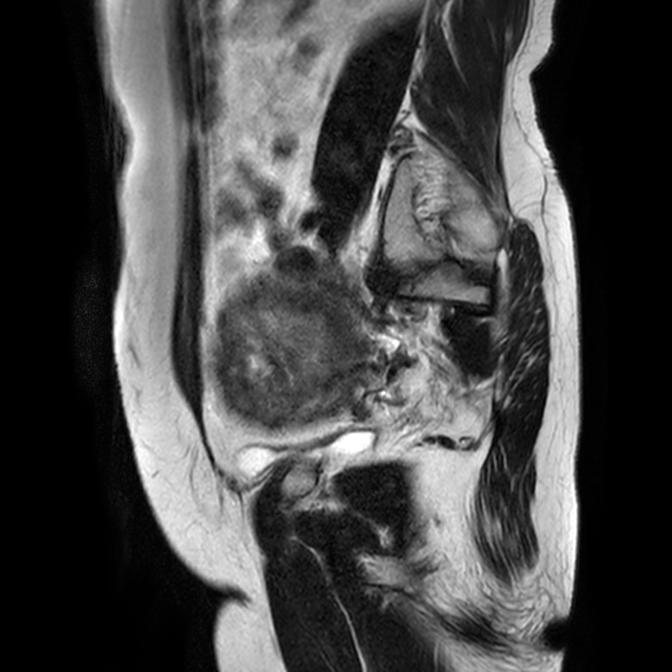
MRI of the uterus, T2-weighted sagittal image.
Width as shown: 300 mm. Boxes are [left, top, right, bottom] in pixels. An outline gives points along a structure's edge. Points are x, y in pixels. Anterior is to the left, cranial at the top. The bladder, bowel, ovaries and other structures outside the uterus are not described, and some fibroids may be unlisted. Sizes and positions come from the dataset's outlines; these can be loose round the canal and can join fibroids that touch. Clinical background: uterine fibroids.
Findings: Level: through the lateral part of the uterus, away from the endometrium. There is a 28 x 23 mm myoma. This slice cuts it off-center. It is about isointense to the myometrium on T2.
Positions:
- Whole uterus: outline 266,272 312,277 337,291 368,328 384,362 379,381 346,408 283,432 260,430 238,419 219,397 210,368 221,296 243,275
- Myoma: outline 292,325 314,327 319,337 317,349 302,371 292,376 276,375 264,360 262,344 272,331
Impression: Uterine myoma, 28 x 23 mm in this plane.